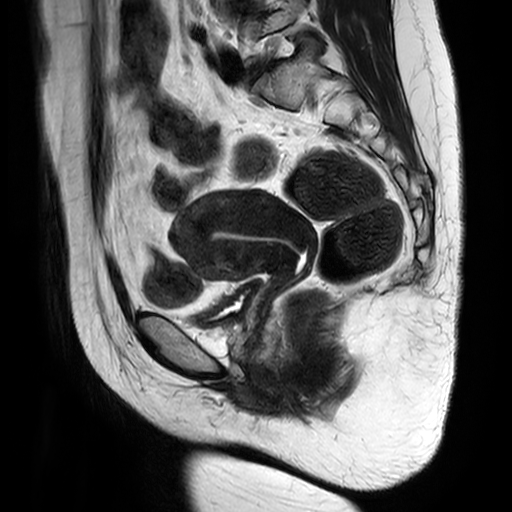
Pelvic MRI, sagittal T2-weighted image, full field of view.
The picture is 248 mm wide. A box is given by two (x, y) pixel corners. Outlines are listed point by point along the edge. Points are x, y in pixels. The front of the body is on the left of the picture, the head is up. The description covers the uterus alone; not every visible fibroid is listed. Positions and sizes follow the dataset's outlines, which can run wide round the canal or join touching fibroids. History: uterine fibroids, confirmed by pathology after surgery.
Level: along the endocervical canal and up the endometrial canal. The uterus lies anteverted. At least five myomas are seen. Myoma 1: 1.1 x 0.8 cm, T2 hypointense to the myometrium. Myoma 2: 9 x 7 mm, intramural, low in the anterior body, near the isthmus. Myoma 3: 9 x 6 mm, in the anterior uterine body. Myoma 4: 6 x 5 mm, intramural/subserosal, in the fundus. Myoma 5: 3 x 3 mm, at the posterior isthmus.
[{"name": "uterus with any fibroids", "at": "box (167, 188)-(313, 282)"}, {"name": "endometrial and endocervical canal", "at": "outline (220, 231) (230, 234) (246, 235) (254, 237) (279, 238) (286, 241) (296, 248) (300, 253) (300, 255) (294, 251) (287, 244) (278, 241) (245, 241) (240, 239) (234, 239) (232, 240) (228, 238) (223, 238) (217, 240) (210, 240) (210, 235)"}, {"name": "myoma 1", "at": "box (194, 214)-(213, 233)"}, {"name": "myoma 2", "at": "box (237, 256)-(252, 271)"}, {"name": "myoma 3", "at": "box (224, 247)-(236, 264)"}, {"name": "myoma 4", "at": "box (168, 232)-(177, 243)"}, {"name": "myoma 5", "at": "box (262, 203)-(266, 209)"}]